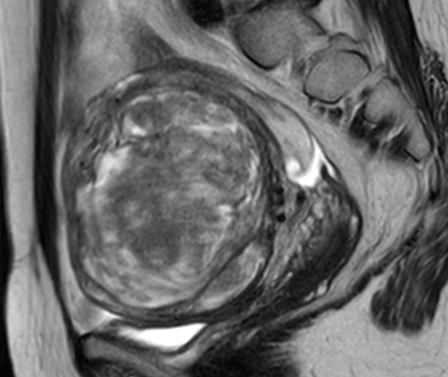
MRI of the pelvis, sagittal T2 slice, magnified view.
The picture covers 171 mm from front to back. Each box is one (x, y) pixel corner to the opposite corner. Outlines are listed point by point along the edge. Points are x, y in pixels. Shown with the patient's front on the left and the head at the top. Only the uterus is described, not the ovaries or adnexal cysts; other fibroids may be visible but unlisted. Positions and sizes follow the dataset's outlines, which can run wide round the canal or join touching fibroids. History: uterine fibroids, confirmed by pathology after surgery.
The plane lies through the lateral part of the uterus. There is a 91 x 79 mm intramural/subserosal fibroid. It lies mostly within the myometrium and has a subserosal part. It has heterogeneous T2 signal.